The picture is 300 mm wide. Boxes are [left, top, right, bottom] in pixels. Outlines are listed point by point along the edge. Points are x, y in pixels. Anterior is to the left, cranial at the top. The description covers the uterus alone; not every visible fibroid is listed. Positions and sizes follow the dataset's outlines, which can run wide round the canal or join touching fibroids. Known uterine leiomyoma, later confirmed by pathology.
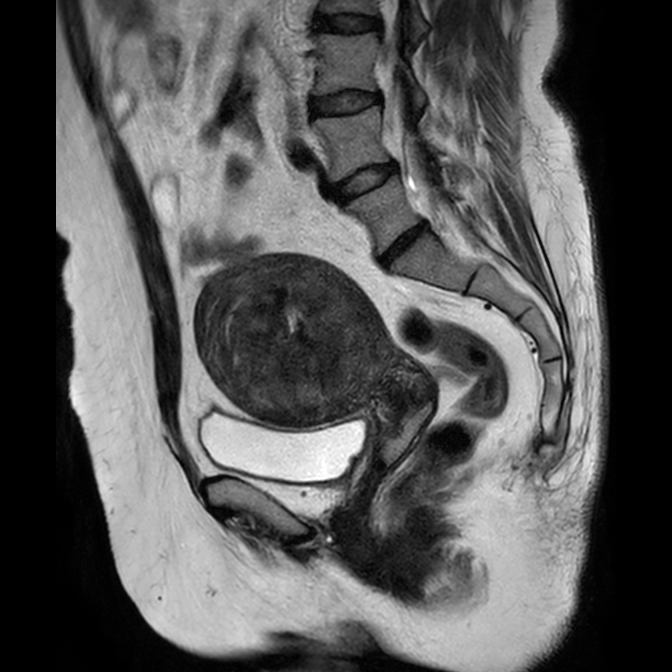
MRI of the pelvis, sagittal T2-weighted image, whole slice.
Level: through the body of the uterus and its endometrium. A 66 x 59 mm leiomyoma is seen. It is about isointense to the myometrium on T2.